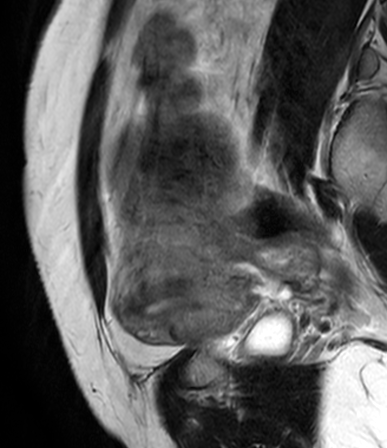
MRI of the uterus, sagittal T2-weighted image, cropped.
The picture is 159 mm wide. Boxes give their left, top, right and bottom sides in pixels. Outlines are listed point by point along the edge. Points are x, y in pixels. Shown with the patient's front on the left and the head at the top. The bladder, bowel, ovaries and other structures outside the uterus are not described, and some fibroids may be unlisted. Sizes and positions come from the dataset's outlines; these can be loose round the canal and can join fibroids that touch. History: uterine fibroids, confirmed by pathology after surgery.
Level: through the myometrium, at the margin of the endometrial canal. There is a 29 x 28 mm leiomyoma at (192, 166). It is larger on neighboring slices. It is T2 hypointense to the myometrium.